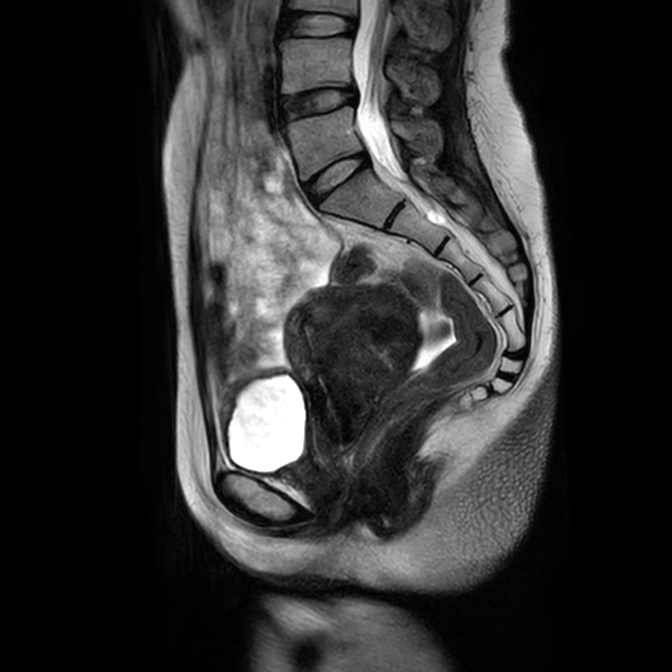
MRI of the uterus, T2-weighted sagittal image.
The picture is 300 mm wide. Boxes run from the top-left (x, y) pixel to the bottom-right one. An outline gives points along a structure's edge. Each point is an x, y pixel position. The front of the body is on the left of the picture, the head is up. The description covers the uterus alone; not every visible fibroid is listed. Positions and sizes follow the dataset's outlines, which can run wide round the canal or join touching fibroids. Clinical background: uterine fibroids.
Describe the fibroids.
A fibroid measures 54 x 44 mm. It has heterogeneous T2 signal.
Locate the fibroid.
Box (331, 283) to (423, 397).
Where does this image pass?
The plane lies through the uterine canal.